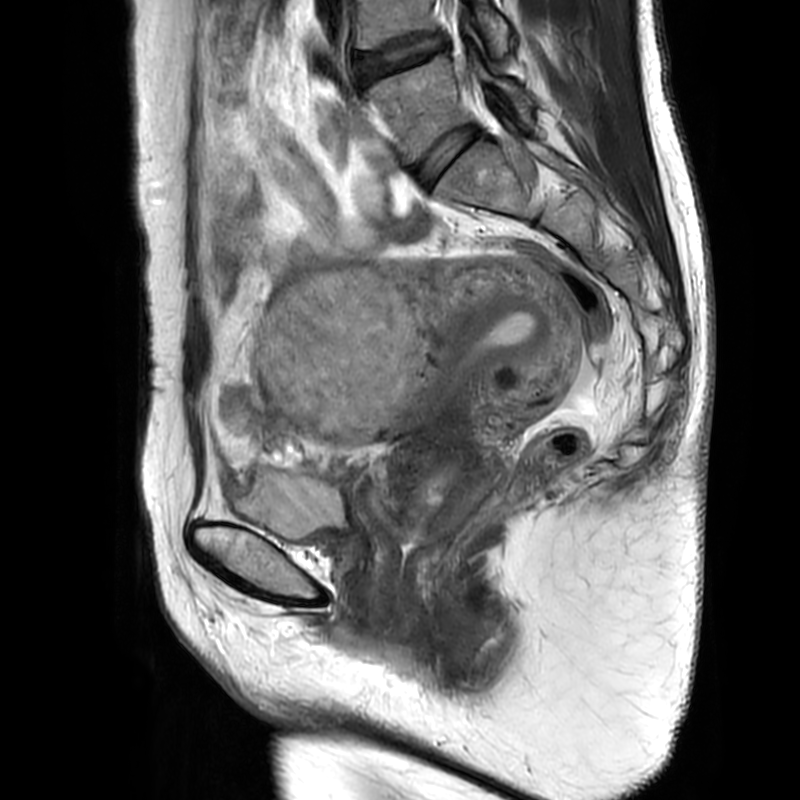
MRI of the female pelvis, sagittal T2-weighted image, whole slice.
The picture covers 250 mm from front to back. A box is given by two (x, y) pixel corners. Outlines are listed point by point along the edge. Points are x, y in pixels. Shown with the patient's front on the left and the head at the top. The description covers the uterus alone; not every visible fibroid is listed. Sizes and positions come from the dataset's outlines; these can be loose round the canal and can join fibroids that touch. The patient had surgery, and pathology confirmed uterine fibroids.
Findings: The plane lies along the endocervical canal and up the endometrial canal. This slice shows at least two leiomyomas. Leiomyoma 1 at (343, 353): 5.6 x 5.2 cm, intramural/subserosal, in the anterior body, intermediate T2 signal. Leiomyoma 2 at (505, 379): 8 x 7 mm, in the posterior body. Leiomyoma 1 lies mostly within the myometrium and has a subserosal part. The endometrium is about 8 mm thick on this image. A 6 mm nabothian cyst is seen.
Impression: Uterine leiomyomas; the largest on this image measures 5.6 x 5.2 cm.